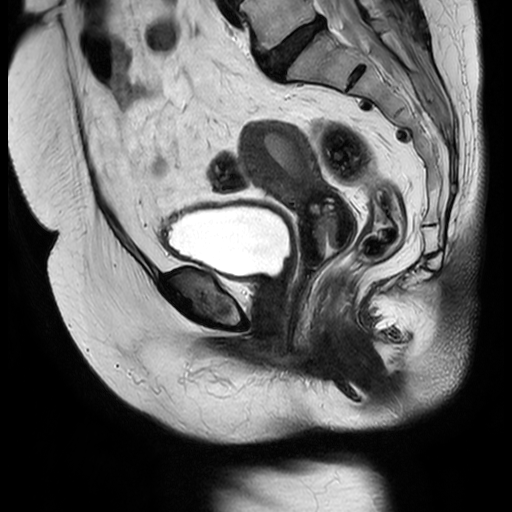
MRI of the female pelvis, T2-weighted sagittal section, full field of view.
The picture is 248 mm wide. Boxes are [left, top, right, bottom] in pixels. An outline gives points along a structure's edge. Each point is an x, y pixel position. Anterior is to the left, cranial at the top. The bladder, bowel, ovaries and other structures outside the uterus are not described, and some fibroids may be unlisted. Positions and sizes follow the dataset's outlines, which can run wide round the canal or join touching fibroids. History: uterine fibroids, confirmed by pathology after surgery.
The plane lies along the endocervical canal and up the endometrial canal. The uterus lies anteverted. A 2.5 x 0.9 cm fibroid is seen in the anterior body just above the isthmus. This slice cuts it off-center. Endometrial thickness is about 9 mm here. At least three nabothian cysts are seen, the largest 6 mm.
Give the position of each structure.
The uterus occupies box [237, 119, 350, 265].
The endometrial canal lies at box [265, 134, 299, 180].
The endocervical canal occupies box [314, 205, 337, 254].
The fibroid occupies outline 257,175 271,175 284,180 295,193 297,204 293,207 284,201 273,190 258,182 255,178.
Nabothian cyst 1 lies at box [311, 205, 318, 214].
Nabothian cyst 2 is seen at box [327, 198, 333, 201].
Nabothian cyst 3 is seen at box [329, 205, 333, 209].